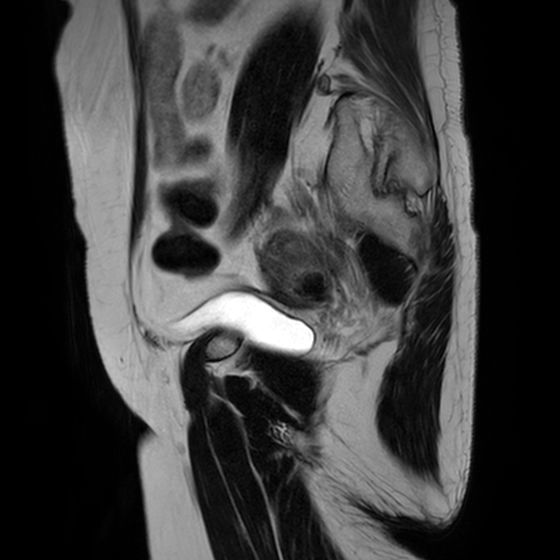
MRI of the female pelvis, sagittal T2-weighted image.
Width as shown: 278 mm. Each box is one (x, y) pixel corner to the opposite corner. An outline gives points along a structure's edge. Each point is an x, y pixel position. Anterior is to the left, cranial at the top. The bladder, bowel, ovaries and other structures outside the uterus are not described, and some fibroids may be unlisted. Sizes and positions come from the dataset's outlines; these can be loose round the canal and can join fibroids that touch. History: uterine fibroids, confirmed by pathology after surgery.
Level: through the lateral part of the uterus, away from the endometrium. A fibroid at (313, 284) measures 1.6 x 1.4 cm. It is hypointense to the myometrium on T2.